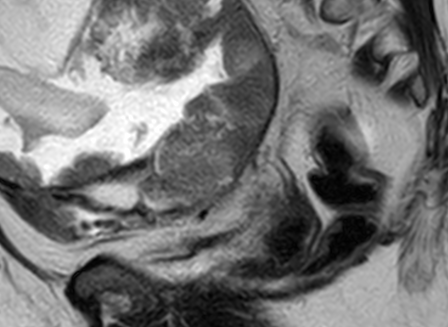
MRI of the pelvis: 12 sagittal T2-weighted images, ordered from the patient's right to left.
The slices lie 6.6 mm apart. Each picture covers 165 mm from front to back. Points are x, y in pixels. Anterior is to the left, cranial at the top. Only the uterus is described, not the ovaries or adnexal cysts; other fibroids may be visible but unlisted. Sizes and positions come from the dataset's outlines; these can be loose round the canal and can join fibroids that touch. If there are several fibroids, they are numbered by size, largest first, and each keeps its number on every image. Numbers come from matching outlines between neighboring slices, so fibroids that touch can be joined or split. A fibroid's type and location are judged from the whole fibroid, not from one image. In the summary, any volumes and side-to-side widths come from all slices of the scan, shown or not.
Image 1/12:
Level: through the cervix.
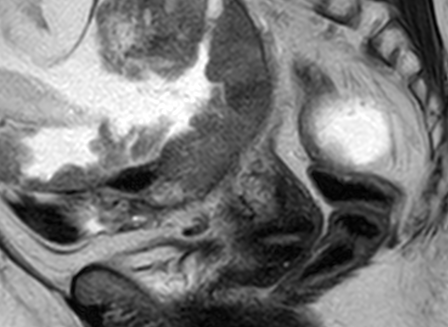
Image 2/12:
Level: through the cervix.
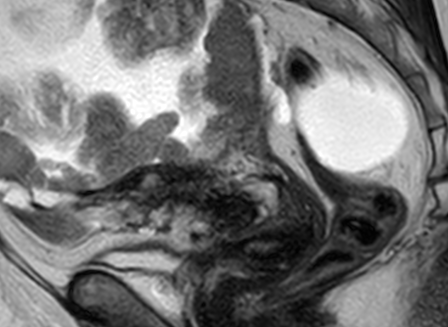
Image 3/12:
This image runs through the cervix, with little or none of the uterine body in plane.
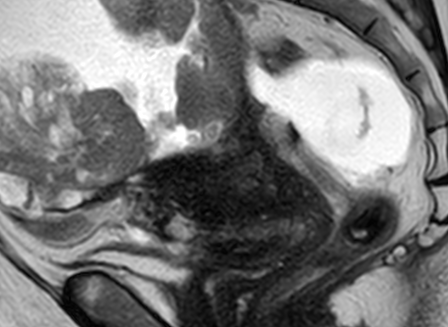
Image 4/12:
This image runs through the canal at the isthmus. One myoma is recorded on this image. Myoma 1 at (245, 184): 6.4 x 3.3 cm, subserosal.
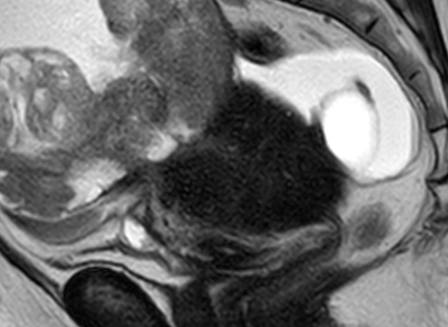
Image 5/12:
The plane lies through the canal at the isthmus. One myoma is recorded on this image. Myoma 1 at (260, 168): 7.4 x 5.8 cm, subserosal, T2 hypointense to the myometrium. Myoma 1 is mostly exophytic.
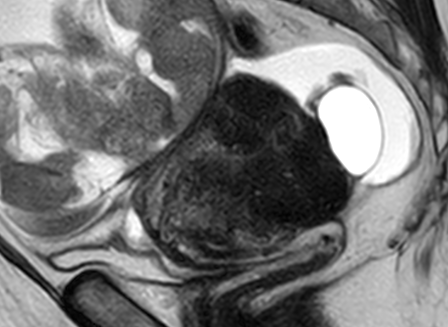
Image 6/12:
The plane lies through the canal at the isthmus. Two myomas are recorded on this image. Myoma 1 at (298, 186): 3.6 x 2.9 cm, T2 hypointense to the myometrium. Myoma 2 at (245, 114): 3.4 x 3.1 cm, intramural/subserosal, at the anterior fundus.
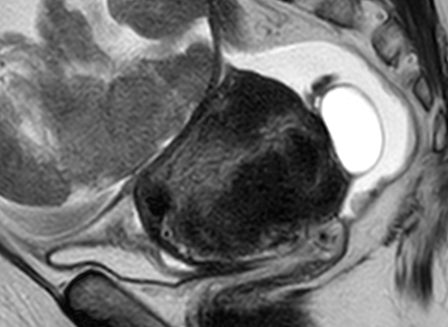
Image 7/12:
This image runs through the canal at the isthmus. Three myomas are recorded on this image. Myoma 1 at (292, 178): 4.2 x 3.5 cm, subserosal, T2 hypointense to the myometrium. Myoma 2 at (254, 105): 2.9 x 2.2 cm, intramural/subserosal, at the anterior fundus. Myoma 5 at (156, 196): 1.2 x 1.0 cm, intramural, in the anterior uterine body, T2 hypointense to the myometrium.
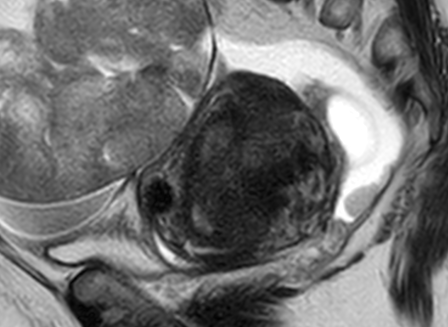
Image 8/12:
The slice passes through the body of the uterus and its endometrium. This slice shows at least two myomas. Myoma 1 at (292, 167): 4.5 x 4.2 cm, subserosal. Myoma 5 at (159, 195): 1.4 x 1.1 cm, intramural, in the anterior uterine body, T2 hypointense to the myometrium.
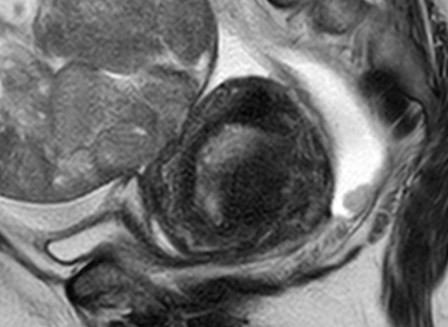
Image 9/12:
The plane lies through the endometrial canal. This slice shows at least two myomas. Myoma 1 at (288, 185): 2.9 x 2.3 cm. Myoma 4 at (257, 100): 1.3 x 1.2 cm, in the anterior fundus, T2 hypointense to the myometrium. The endometrium is about 11 mm thick on this image.
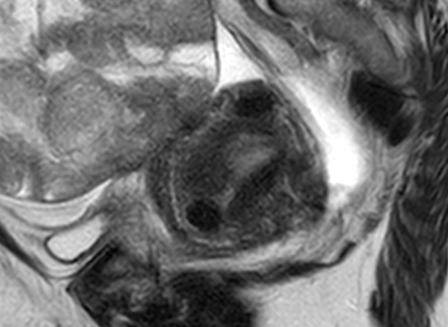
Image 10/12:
The slice passes through the endometrial canal. This slice shows at least three myomas. Myoma 3 at (202, 175): 2.1 x 1.8 cm, submucosal, in the anterior uterine body. Myoma 4 at (257, 102): 1.4 x 1.1 cm, in the anterior fundus. Myoma 6 at (204, 215): 1.3 x 1.2 cm, submucosal. All are hypointense to the myometrium on T2.
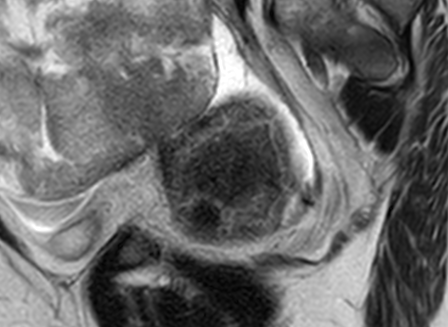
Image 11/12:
The plane lies through the left lateral part of the uterus. At least one myoma is seen. Myoma 6 at (202, 214): 1.2 x 1.1 cm, T2 hypointense to the myometrium.
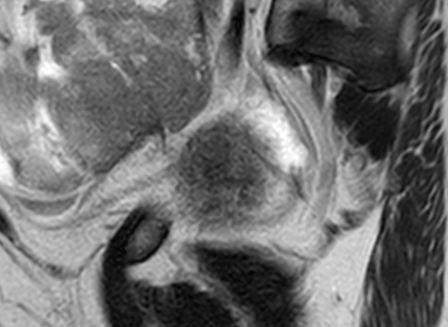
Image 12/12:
This image runs through the left lateral part of the uterus.
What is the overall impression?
Six myomas are numbered. Myoma 1, the largest (image 5): 7.4 x 5.8 x 4.0 cm, subserosal, T2 hypointense to the myometrium. Myoma 2 (image 6): 3.4 x 3.1 cm, intramural/subserosal, in the anterior fundus. Myoma 3 (image 10): 2.1 x 1.8 cm, submucosal, in the anterior body, T2 hypointense to the myometrium. The myomas together take up about 65 mL.